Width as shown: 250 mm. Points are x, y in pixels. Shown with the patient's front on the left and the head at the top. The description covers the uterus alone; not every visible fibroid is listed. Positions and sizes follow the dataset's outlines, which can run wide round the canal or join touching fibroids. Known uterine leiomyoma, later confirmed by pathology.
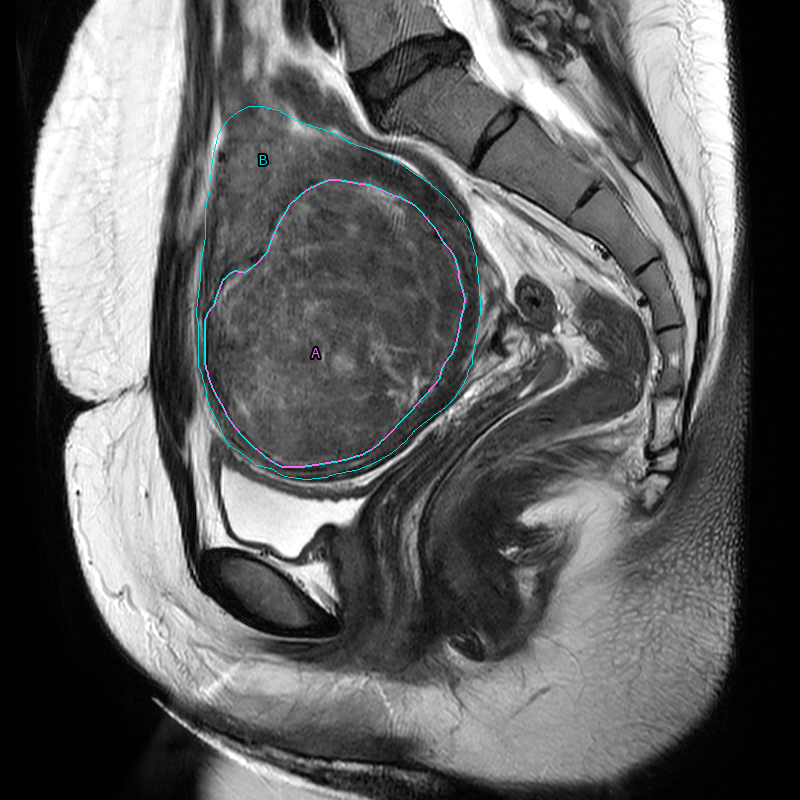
MRI of the female pelvis, sagittal T2 slice, with some structures outlined and lettered.
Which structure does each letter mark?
A: fibroid
B: myometrium
This image runs through the lateral part of the uterus. A fibroid measures 9.2 x 7.7 cm. It is about isointense to the myometrium on T2.